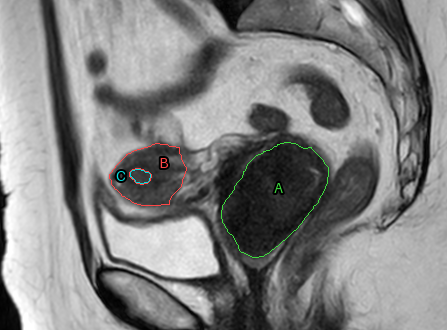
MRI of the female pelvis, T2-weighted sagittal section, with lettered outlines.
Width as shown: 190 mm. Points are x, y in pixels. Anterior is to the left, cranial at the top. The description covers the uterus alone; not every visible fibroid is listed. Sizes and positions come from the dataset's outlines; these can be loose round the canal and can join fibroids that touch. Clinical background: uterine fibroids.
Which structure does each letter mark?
A: fibroid
B: myometrium
C: uterine canal
Level: through the uterine canal. There is a 54 x 34 mm fibroid. It is hypointense to the myometrium on T2.